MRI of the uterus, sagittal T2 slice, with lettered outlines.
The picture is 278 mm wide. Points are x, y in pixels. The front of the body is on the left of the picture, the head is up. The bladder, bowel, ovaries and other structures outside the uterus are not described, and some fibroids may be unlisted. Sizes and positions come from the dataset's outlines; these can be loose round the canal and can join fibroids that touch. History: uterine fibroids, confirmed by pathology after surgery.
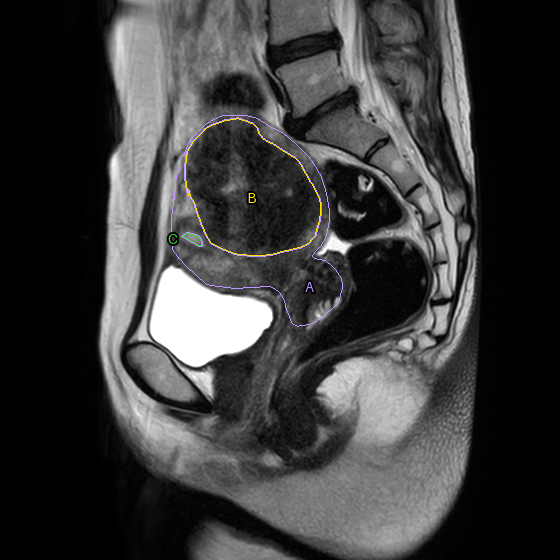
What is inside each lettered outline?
A: myometrium
B: fibroid
C: endometrium
The slice passes through the edge of the endometrial canal. A 7.7 x 6.0 cm intramural fibroid is seen in the posterior uterine body. It lies within the myometrium and reaches the serosal surface. On T2 it is hypointense relative to the myometrium.